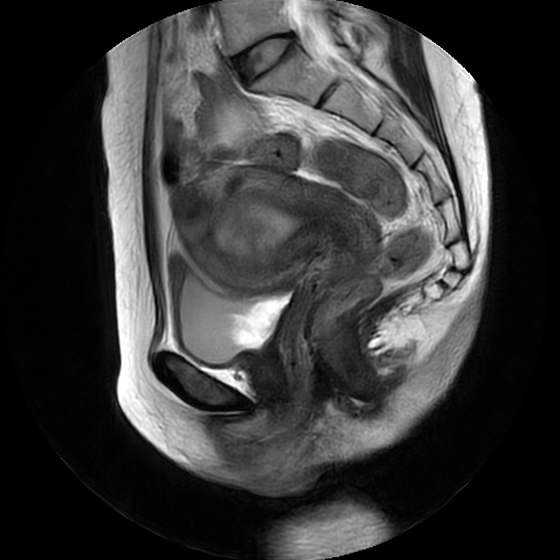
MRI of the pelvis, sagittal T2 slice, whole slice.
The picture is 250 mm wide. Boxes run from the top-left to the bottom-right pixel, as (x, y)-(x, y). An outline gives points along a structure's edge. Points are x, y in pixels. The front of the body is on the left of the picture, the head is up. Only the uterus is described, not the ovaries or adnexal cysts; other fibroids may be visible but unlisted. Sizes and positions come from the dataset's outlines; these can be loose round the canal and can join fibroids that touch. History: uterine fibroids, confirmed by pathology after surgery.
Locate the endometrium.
Box (216, 203)-(312, 256).
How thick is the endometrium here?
The endometrium is about 12 mm thick on this image.
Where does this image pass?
The plane lies through the endometrial canal.
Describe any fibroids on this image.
This slice shows at least two fibroids. Fibroid 1 at (187, 202): 2.0 x 1.7 cm, intramural/subserosal, at the posterior fundus, T2 hypointense to the myometrium. Fibroid 2 at (232, 186): 9 x 6 mm, intramural, in the posterior uterine body. Fibroid 1 lies mostly within the myometrium and has a subserosal part. The distance from fibroid 1 to the endometrium is 8 mm.